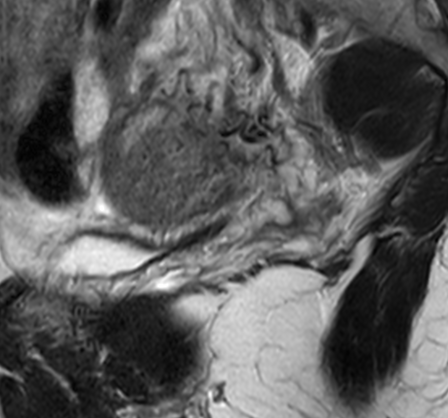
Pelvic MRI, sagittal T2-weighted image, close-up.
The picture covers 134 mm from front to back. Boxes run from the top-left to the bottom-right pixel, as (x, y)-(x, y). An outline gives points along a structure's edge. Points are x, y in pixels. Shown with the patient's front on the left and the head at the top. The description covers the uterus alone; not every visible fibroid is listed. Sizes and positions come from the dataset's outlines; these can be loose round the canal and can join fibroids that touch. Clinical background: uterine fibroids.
This image runs through the lateral part of the uterus.
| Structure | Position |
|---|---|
| whole uterus | outline (185, 99) (212, 112) (245, 167) (217, 206) (175, 225) (146, 227) (109, 201) (102, 133) (125, 104) |